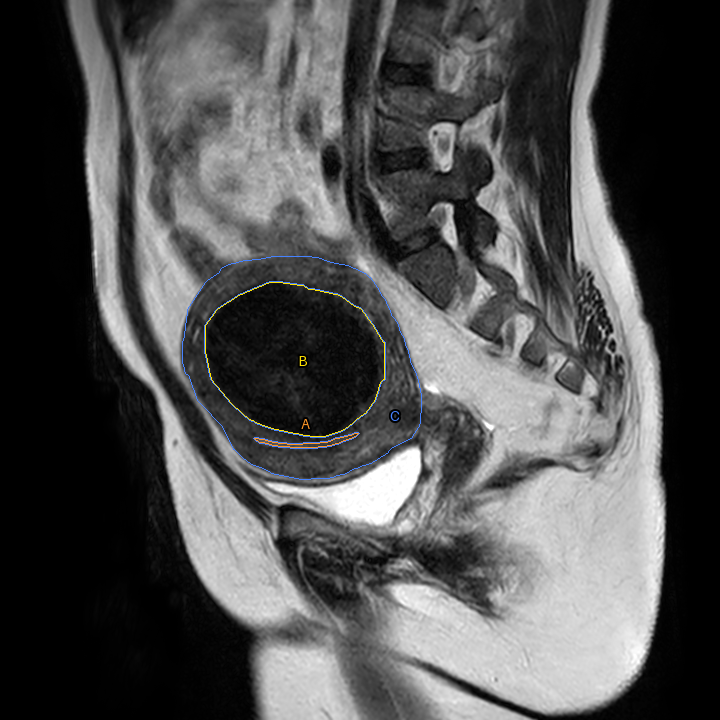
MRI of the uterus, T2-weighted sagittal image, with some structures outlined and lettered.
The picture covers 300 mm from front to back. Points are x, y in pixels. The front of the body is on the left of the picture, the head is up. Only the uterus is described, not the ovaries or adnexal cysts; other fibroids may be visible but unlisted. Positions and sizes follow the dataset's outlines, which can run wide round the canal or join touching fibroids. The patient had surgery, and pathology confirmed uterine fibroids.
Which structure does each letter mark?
A: endometrium
B: fibroid
C: myometrium
Level: through the endometrial canal. A fibroid in the posterior body measures 78 x 62 mm. It is T2 hypointense to the myometrium.